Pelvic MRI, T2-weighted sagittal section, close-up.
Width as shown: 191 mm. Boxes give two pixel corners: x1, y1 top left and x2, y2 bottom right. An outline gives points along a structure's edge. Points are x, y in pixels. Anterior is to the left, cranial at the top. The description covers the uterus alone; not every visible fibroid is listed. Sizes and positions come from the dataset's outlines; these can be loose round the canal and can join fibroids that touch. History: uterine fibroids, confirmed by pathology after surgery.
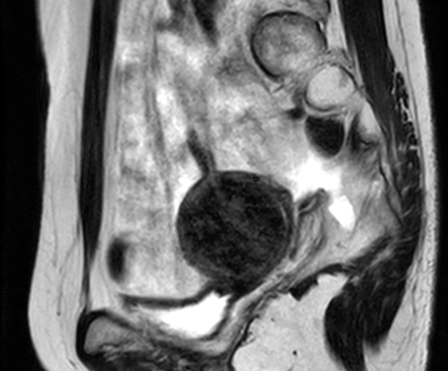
The slice passes through the lateral part of the uterus, away from the endometrium. A 44 x 40 mm intramural/subserosal leiomyoma is seen. It bulges the serosal contour. It is T2 hypointense to the myometrium.